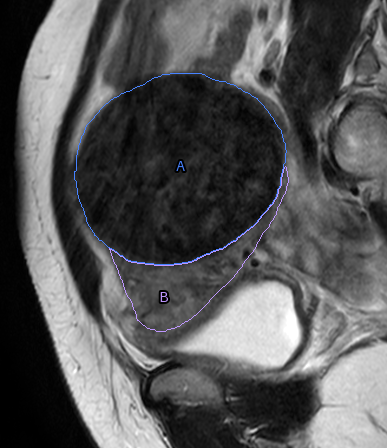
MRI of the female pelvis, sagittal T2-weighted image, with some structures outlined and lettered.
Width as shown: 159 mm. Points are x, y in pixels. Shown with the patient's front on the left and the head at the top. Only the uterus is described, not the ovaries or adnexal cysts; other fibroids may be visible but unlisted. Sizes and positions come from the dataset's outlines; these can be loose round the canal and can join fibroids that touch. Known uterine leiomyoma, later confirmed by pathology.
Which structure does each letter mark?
A: leiomyoma
B: myometrium
The slice passes through the lateral part of the uterus, away from the endometrium. There is an 89 x 76 mm leiomyoma. It is hypointense to the myometrium on T2.